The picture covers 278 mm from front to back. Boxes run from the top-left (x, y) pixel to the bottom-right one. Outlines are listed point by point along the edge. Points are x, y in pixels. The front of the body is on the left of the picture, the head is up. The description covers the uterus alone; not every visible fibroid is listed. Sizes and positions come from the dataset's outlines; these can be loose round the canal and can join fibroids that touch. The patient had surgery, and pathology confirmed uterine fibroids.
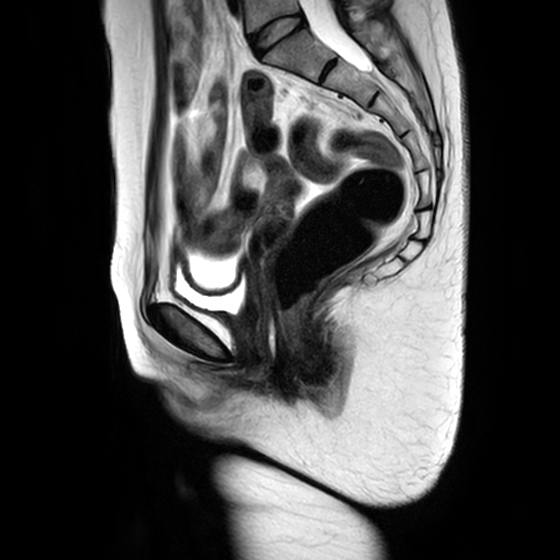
MRI of the pelvis, sagittal T2-weighted image.
Level: through the endocervical canal, with the endometrium out of plane. A leiomyoma measures 9 x 7 mm. It is larger on neighboring slices.
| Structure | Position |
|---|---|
| whole uterus | outline 286,179 301,180 306,186 306,194 293,203 292,220 283,238 261,262 255,262 250,255 248,232 271,193 |
| endocervical canal | box (262, 243) to (265, 252) |
| leiomyoma | box (285, 181) to (301, 195) |